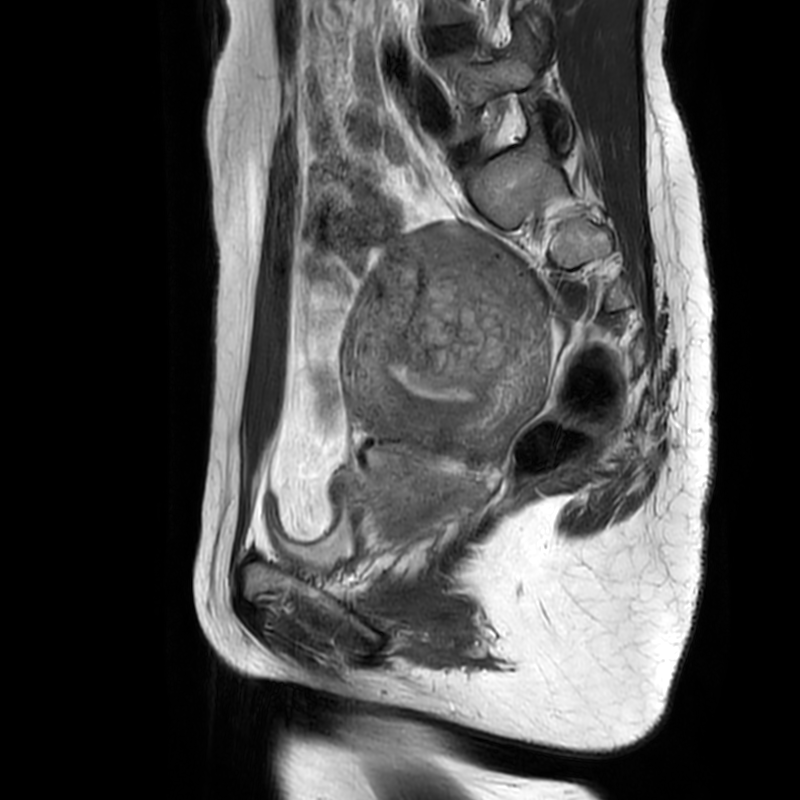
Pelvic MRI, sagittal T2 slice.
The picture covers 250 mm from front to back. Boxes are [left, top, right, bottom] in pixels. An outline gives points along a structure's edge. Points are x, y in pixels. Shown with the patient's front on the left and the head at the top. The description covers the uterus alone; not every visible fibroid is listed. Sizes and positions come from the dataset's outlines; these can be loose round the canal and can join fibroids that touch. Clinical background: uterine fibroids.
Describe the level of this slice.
Level: through the endometrial canal.
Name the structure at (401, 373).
Endometrial canal.
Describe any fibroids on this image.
A 40 x 36 mm fibroid is seen. It is larger on neighboring slices. It is about isointense to the myometrium on T2.
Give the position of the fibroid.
Box [406, 267, 516, 390].